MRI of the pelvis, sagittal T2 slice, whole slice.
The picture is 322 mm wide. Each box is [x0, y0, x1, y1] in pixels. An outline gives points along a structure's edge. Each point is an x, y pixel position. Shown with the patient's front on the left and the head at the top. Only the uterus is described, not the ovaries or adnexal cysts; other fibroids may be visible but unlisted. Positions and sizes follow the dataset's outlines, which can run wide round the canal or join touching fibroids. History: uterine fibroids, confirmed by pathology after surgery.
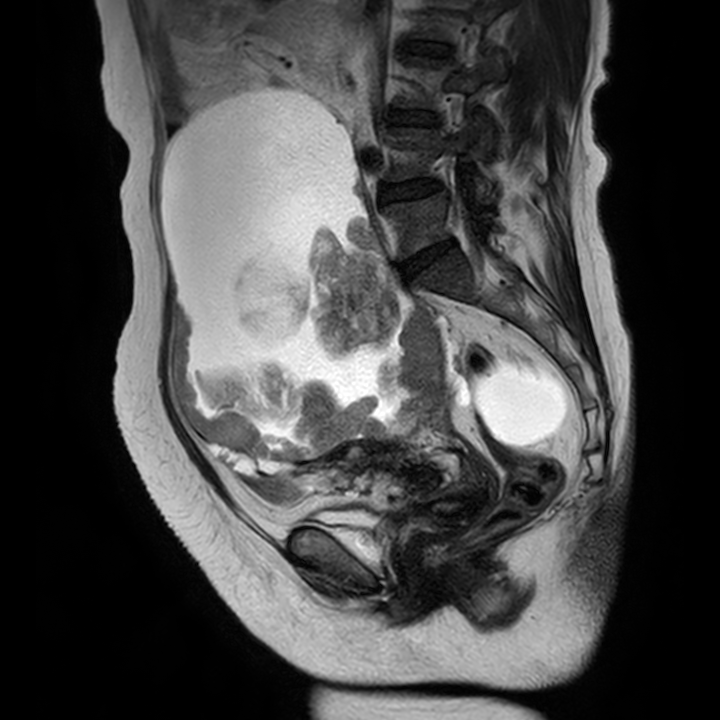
Level: through the cervix.
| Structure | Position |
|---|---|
| cervix | box [419, 485, 480, 529] |
| endocervical canal | box [434, 503, 462, 511] |